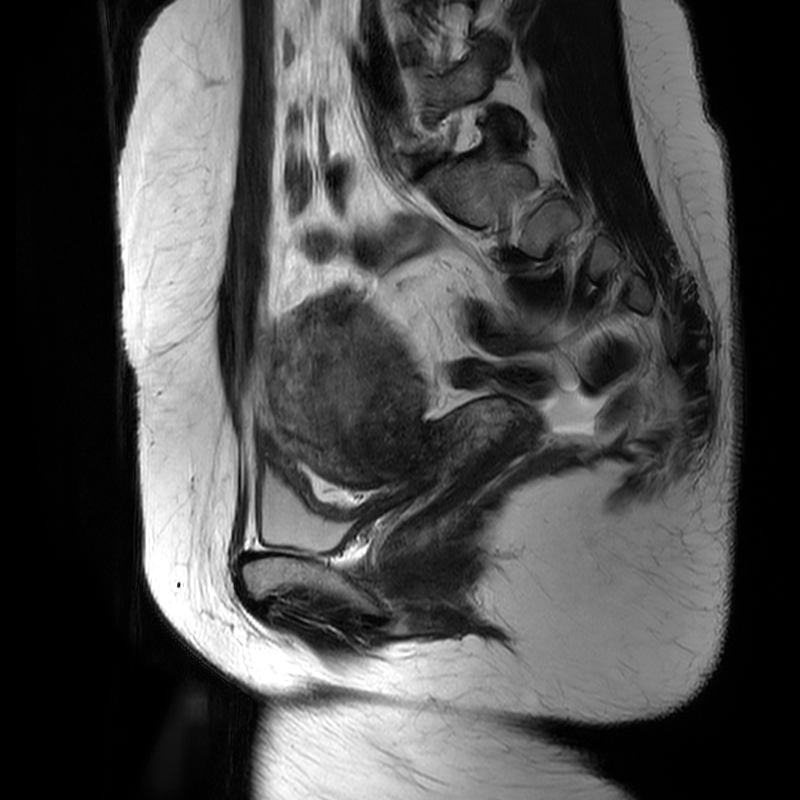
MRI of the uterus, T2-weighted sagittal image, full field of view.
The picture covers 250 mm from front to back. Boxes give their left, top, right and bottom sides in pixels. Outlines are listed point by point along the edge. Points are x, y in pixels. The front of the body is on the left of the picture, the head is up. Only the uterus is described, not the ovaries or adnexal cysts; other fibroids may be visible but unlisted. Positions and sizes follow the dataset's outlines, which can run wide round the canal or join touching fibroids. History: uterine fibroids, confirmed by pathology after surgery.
Level: through the body of the uterus and its endometrium.
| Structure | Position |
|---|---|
| uterus with any fibroids | outline (340, 283) (359, 289) (409, 336) (427, 383) (425, 422) (437, 423) (473, 400) (507, 397) (539, 417) (534, 432) (461, 471) (395, 485) (340, 485) (289, 453) (265, 391) (270, 322) |
| endometrium (part 1) | outline (345, 363) (361, 375) (365, 383) (355, 411) (352, 432) (347, 430) (344, 413) (328, 388) (328, 380) (335, 368) |
| endometrium (part 2) | outline (373, 468) (375, 470) (377, 470) (382, 473) (387, 473) (388, 474) (395, 474) (396, 473) (400, 473) (400, 474) (393, 477) (384, 477) (383, 476) (380, 476) |